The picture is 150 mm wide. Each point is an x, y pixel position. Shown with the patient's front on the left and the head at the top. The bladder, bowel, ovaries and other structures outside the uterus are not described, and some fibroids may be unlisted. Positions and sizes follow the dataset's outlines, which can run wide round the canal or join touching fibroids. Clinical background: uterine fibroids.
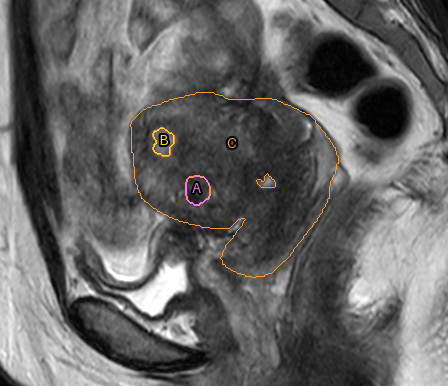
MRI of the female pelvis, sagittal T2-weighted image, with lettered outlines.
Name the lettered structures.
A: fibroid
B: endometrium
C: myometrium
Level: through the endometrial canal. There is a 10 x 9 mm fibroid in the anterior uterine body at (198, 189). It is T2 isointense to the myometrium.